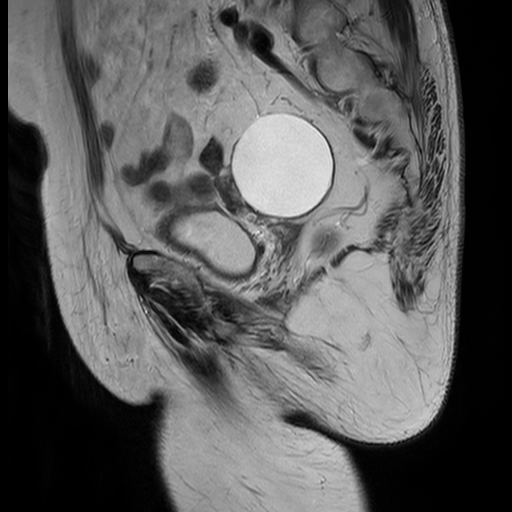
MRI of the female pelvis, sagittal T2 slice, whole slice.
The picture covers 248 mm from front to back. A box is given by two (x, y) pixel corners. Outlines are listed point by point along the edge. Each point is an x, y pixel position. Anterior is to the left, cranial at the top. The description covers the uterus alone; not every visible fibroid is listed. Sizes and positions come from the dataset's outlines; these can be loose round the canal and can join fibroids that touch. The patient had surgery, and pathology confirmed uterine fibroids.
Level: through the lateral part of the uterus.
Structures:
- Uterus with any fibroids: outline (219, 177) (228, 177) (238, 191) (245, 206) (241, 214) (233, 214) (218, 193) (214, 180)